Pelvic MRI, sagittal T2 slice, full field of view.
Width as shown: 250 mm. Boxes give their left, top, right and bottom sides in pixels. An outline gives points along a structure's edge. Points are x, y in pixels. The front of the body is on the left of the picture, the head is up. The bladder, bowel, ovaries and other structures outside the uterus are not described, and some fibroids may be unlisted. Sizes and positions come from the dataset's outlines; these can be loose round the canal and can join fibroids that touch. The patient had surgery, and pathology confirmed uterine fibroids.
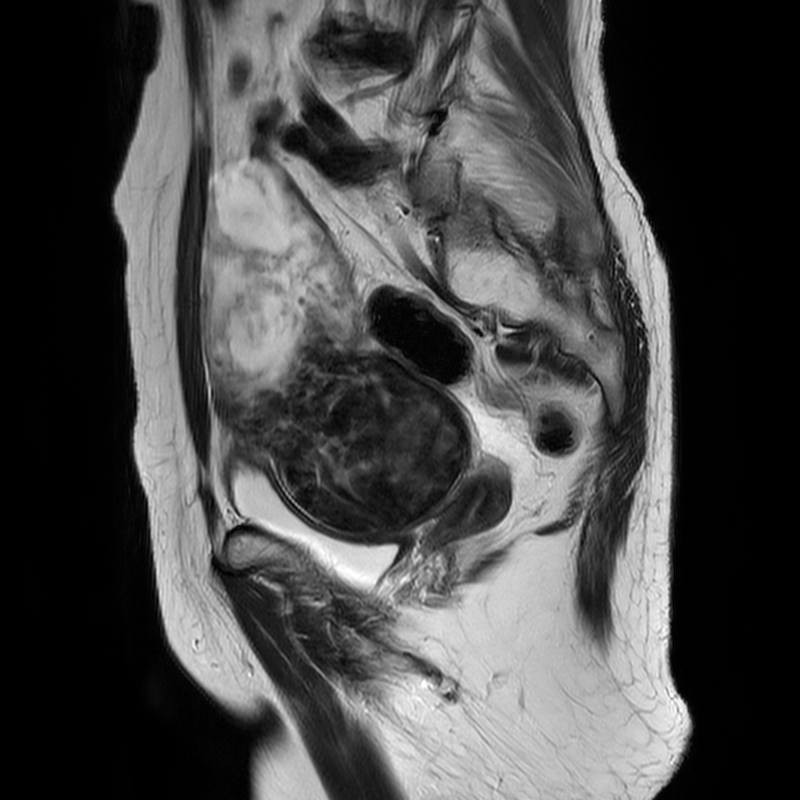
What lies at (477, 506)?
Uterine canal.
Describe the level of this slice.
This image runs through the uterine canal.
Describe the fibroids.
A fibroid measures 129 x 73 mm. It has heterogeneous T2 signal.
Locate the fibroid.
Box left=206, top=162, right=472, bottom=539.